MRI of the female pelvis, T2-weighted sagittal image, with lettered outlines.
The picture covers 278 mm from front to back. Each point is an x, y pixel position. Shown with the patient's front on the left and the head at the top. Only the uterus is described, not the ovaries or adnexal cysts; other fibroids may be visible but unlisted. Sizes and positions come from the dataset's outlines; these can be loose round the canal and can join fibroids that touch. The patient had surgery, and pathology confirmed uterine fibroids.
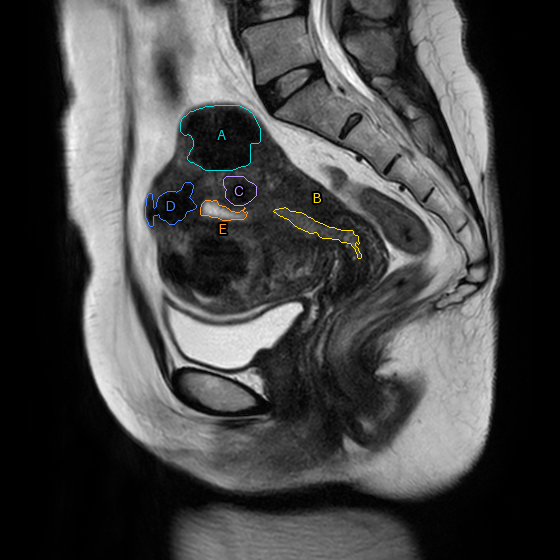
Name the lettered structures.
A: fibroid 1
B: endometrial and endocervical canal
C: fibroid 4
D: fibroid 3
E: endometrial canal
Level: through the endometrial canal. Four fibroids are recorded on this image. Fibroid 1 at (222, 135): 41 x 36 mm, intramural/subserosal, in the posterior fundus. Fibroid 2 at (214, 261): 44 x 31 mm, intramural, in the anterior body just below the fundus, reaching the serosa. Fibroid 3 at (171, 206): 30 x 21 mm, at the fundus. Fibroid 4 at (239, 191): 19 x 15 mm, in the posterior body. All are hypointense to the myometrium on T2. The distance from fibroid 1 to the endometrium is 15 mm. There are nabothian cysts, up to 2 mm.